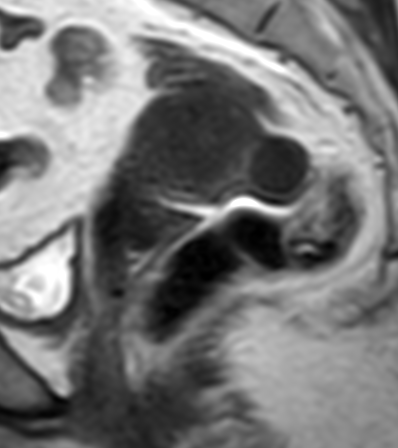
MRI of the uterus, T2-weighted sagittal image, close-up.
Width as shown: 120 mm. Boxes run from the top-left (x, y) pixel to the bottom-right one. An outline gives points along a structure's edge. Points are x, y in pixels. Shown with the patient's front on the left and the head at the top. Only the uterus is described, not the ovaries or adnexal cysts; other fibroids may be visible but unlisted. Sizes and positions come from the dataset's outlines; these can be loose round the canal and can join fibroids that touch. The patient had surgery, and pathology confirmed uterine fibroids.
The slice passes through the myometrium, with the endometrium out of plane. There is a 17 x 16 mm intramural/subserosal fibroid at (279, 166). It bulges the serosal contour. It is T2 hypointense to the myometrium.